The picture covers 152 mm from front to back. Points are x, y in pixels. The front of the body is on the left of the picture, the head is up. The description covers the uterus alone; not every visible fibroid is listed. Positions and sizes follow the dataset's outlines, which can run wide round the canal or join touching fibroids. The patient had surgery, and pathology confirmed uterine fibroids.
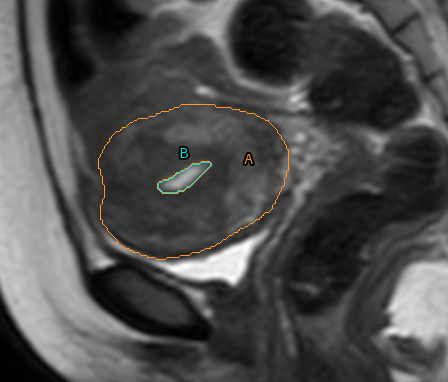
MRI of the female pelvis, sagittal T2 slice, with some structures outlined and lettered.
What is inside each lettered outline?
A: myometrium
B: endometrial canal
Level: through the body of the uterus and its endometrium.